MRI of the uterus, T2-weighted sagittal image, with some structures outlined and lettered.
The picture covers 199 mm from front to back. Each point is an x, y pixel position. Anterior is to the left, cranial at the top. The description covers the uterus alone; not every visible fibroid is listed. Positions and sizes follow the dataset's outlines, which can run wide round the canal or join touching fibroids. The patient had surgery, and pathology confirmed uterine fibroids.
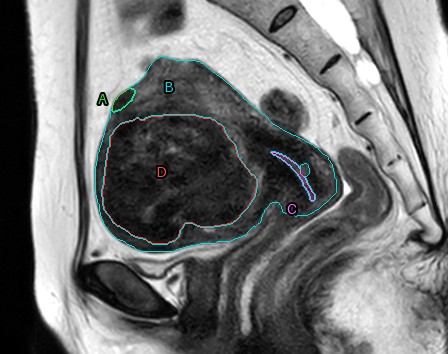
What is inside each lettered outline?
A: leiomyoma 2
B: myometrium and cervical stroma
C: endocervical canal
D: leiomyoma 1
Level: through the cervix and its canal but beside the endometrium. This slice shows at least two leiomyomas. Leiomyoma 1 at (162, 172): 70 x 62 mm, intramural, reaching the serosa. Leiomyoma 2 at (125, 97): 14 x 6 mm, intramural/subserosal, T2 hypointense to the myometrium. A 6 mm nabothian cyst is seen.